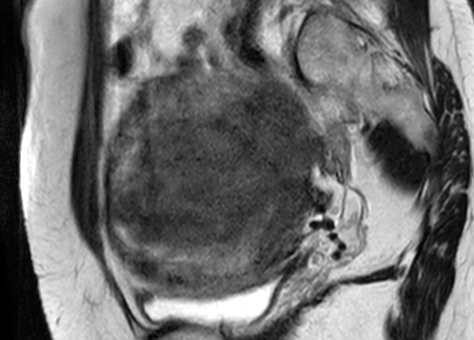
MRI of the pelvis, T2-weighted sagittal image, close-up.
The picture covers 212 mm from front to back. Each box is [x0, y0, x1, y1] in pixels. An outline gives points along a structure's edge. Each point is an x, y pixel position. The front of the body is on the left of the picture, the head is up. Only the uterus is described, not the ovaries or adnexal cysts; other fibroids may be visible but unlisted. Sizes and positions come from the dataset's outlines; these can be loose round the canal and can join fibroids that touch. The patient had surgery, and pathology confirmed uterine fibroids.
The plane lies through the lateral part of the uterus, away from the endometrium. There is a 75 x 61 mm leiomyoma. It is about isointense to the myometrium on T2.
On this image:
- Uterus with any fibroids: outline 196,67 262,69 297,92 319,125 320,187 313,210 288,250 258,275 225,283 150,283 128,271 111,245 106,147 117,116 137,88 157,74
- Leiomyoma: outline 185,122 212,123 235,132 252,156 266,159 274,169 272,205 259,228 213,253 156,251 130,238 114,220 124,168 136,147 152,133